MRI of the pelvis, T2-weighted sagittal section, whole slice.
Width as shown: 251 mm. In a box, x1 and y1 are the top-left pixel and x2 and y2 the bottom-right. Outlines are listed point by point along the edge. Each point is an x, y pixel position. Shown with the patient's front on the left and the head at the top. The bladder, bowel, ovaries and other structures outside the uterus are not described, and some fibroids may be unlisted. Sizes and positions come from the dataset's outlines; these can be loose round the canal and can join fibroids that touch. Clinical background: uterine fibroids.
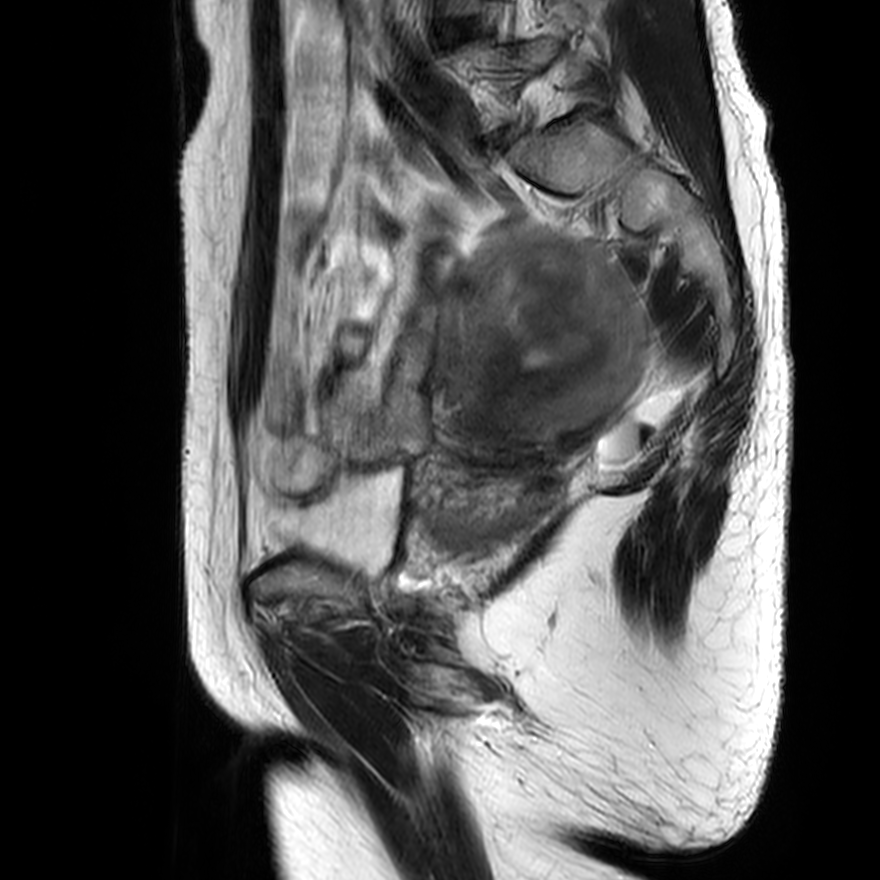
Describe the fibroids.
Two fibroids are recorded on this image. Fibroid 1 at (553, 274): 27 x 20 mm. Fibroid 2 at (464, 290): 9 x 9 mm. Fibroid 1 is larger on neighboring slices.
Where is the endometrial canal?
Box x1=522 y1=334 x2=590 y2=372.
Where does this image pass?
This image runs through the endometrial canal.